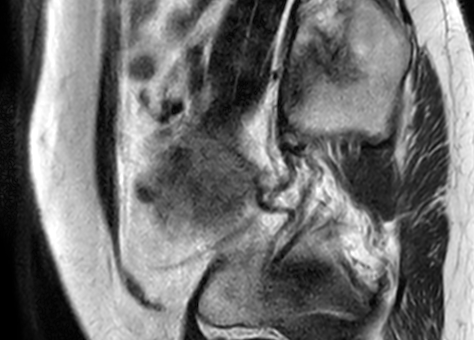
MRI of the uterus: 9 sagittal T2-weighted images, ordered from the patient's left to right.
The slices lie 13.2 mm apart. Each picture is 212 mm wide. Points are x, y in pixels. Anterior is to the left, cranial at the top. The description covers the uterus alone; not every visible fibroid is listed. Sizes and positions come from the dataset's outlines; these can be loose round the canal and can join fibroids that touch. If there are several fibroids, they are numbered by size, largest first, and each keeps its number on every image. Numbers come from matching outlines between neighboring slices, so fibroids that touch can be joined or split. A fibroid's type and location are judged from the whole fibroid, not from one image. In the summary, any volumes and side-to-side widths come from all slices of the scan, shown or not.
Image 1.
Level: through the left lateral part of the uterus, away from the endometrium. Points: myometrium (205, 175).
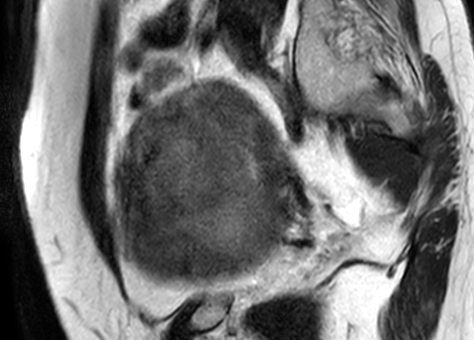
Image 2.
Level: through the left lateral part of the uterus. A myoma measures 6.7 x 5.3 cm. Points: myometrium (220, 110), myoma (214, 191).
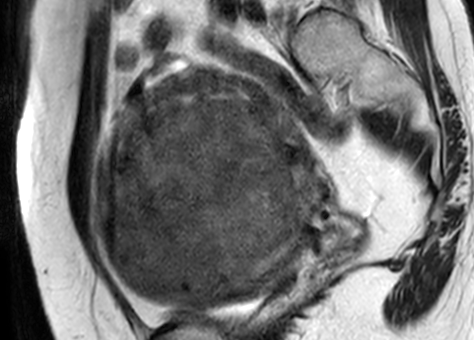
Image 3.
This image runs through the left lateral part of the uterus, away from the endometrium. A 9.3 x 9.0 cm submucosal myoma is seen. It is T2 isointense to the myometrium. Points: myometrium (312, 180), myoma (205, 198).
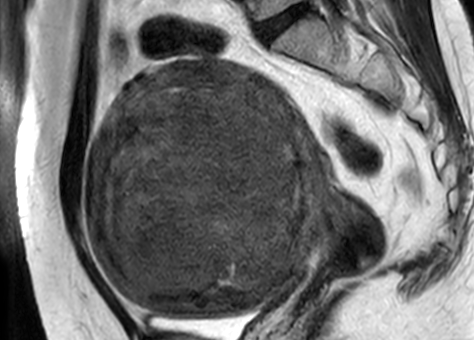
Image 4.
Level: through the myometrium beside the endometrial canal. A 10.2 x 9.5 cm submucosal myoma is seen. It is T2 isointense to the myometrium. Points: myometrium (334, 231), myoma (202, 192).
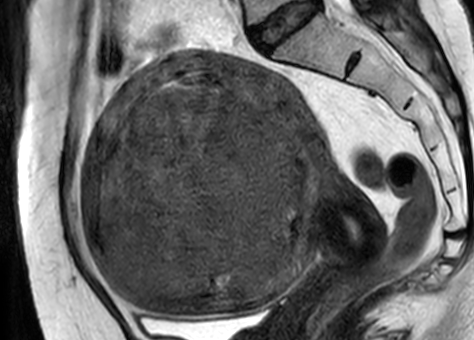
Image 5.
Level: through the endocervical canal, with the endometrium out of plane. A submucosal myoma measures 10.1 x 9.7 cm. It is about isointense to the myometrium on T2. Points: myometrium (328, 196), endocervical canal (355, 233), myoma (205, 191).
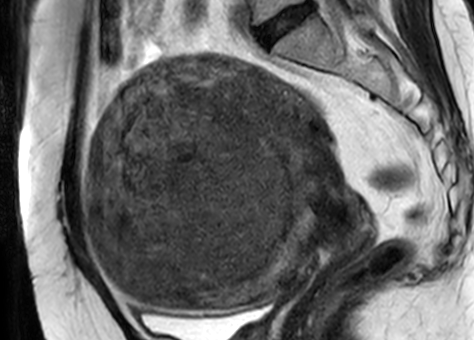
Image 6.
This image runs through the right lateral part of the uterus, away from the endometrium. A 9.1 x 7.4 cm submucosal myoma is seen. It is T2 isointense to the myometrium. Points: myometrium (331, 218), myoma (213, 199).
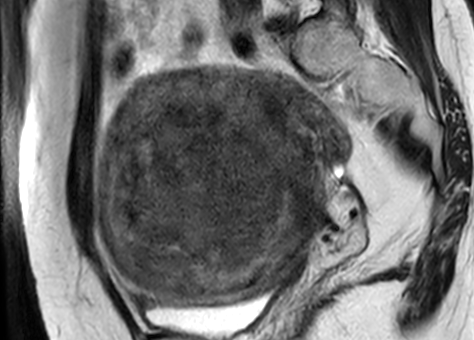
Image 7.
This image runs through the right lateral part of the uterus. A submucosal myoma measures 7.7 x 6.5 cm. It is T2 isointense to the myometrium. Points: myometrium (228, 100), myoma (215, 197).
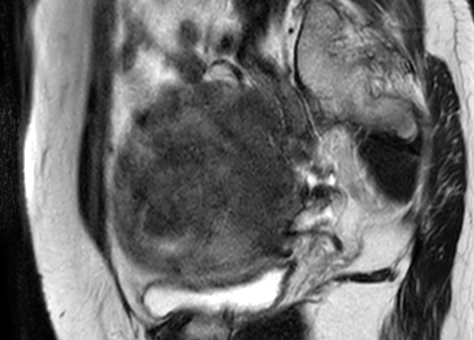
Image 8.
This image runs through the right lateral part of the uterus. There is a 5.5 x 4.7 cm myoma. It is about isointense to the myometrium on T2. Points: myometrium (259, 225), myoma (196, 175).
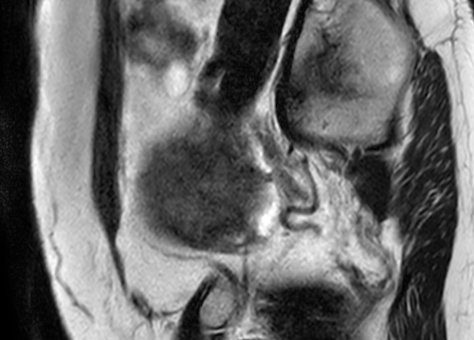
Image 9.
This image runs through the right lateral part of the uterus. Points: myometrium (202, 188).
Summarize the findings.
A single myoma is recorded. The myoma (image 5): 10.1 x 9.7 x 9.9 cm, submucosal, T2 isointense to the myometrium. Pathology after surgery confirmed uterine fibroids.